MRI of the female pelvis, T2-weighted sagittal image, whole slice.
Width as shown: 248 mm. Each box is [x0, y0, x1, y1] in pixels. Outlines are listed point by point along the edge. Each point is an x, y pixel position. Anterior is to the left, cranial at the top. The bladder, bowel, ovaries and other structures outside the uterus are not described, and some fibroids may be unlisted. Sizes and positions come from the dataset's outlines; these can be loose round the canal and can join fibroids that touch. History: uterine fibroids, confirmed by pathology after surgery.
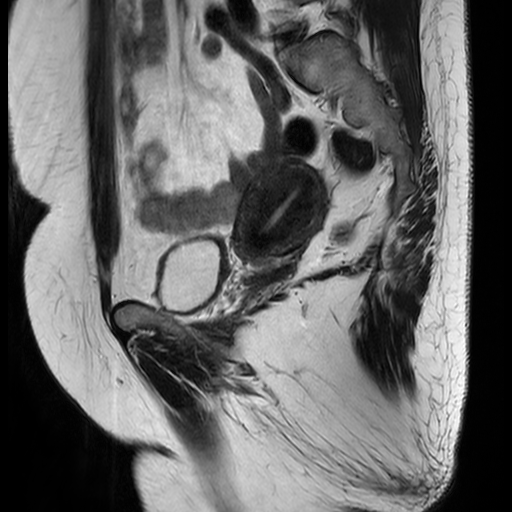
This image runs through the body of the uterus and its endometrium. The endometrium is about 3 mm thick on this image.
The uterus lies at outline 290,157 304,160 321,178 324,216 317,232 296,248 246,261 235,253 231,239 246,186 271,164.
The endometrium is seen at outline 294,191 295,195 284,211 272,225 261,233 272,214.